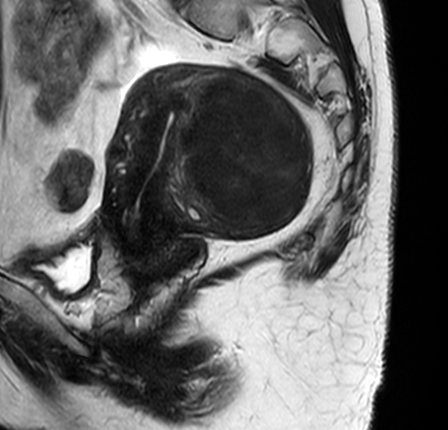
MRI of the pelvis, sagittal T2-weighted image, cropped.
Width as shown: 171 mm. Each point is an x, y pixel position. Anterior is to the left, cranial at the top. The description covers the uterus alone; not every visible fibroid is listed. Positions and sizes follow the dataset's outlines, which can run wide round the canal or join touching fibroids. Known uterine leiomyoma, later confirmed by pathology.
Level: through the endometrial canal. There is a 6.7 x 5.8 cm myoma in the posterior body. It is T2 isointense to the myometrium.